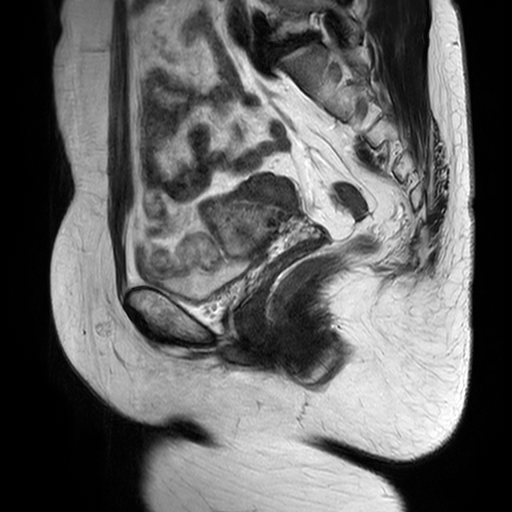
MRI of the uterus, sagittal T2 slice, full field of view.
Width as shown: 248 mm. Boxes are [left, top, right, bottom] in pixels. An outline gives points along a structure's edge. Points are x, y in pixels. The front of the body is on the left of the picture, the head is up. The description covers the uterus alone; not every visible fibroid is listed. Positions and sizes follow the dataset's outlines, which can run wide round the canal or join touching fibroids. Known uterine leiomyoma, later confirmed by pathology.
The plane lies through the lateral part of the uterus, away from the endometrium. A 5 x 5 mm fibroid is seen. It is larger on neighboring slices.
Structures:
- Uterus: outline 218,196 263,197 294,207 298,216 260,248 228,256 200,211 202,201
- Fibroid: box [267, 218, 275, 226]